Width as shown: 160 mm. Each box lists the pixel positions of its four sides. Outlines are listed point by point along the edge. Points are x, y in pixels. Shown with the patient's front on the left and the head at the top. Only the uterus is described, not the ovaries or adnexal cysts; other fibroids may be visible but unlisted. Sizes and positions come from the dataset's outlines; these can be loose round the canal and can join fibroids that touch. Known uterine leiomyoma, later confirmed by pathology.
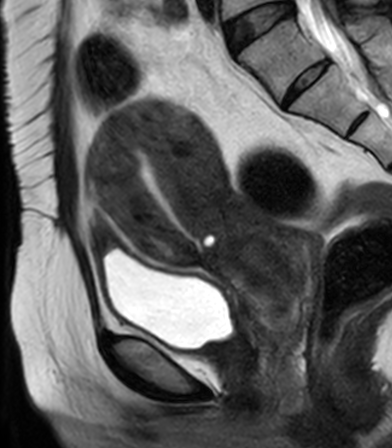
MRI of the uterus, sagittal T2 slice.
The plane lies through the body of the uterus and its endometrium. An intramural myoma in the posterior body just below the fundus at (182, 149) measures 9 x 8 mm. It lies 11 mm from the endometrium. The endometrium is about 5 mm thick on this image. A 5 mm nabothian cyst is seen.